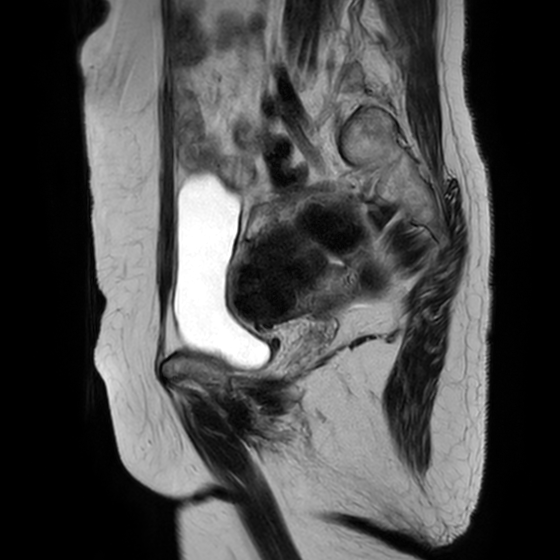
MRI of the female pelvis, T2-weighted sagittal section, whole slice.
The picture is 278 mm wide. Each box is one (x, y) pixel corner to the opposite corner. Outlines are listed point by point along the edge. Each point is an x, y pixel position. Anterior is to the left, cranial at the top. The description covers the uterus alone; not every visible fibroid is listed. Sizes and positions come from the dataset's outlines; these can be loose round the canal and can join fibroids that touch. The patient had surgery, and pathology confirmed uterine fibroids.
The plane lies through the lateral part of the uterus. At least three fibroids are seen. Fibroid 1: 5.3 x 4.1 cm, intramural, reaching the serosa. Fibroid 2: 3.8 x 2.4 cm, intramural. Fibroid 3: 1.5 x 1.4 cm. All are hypointense to the myometrium on T2.
[{"name": "whole uterus", "at": "box (228, 182) to (394, 339)"}, {"name": "fibroid 1", "at": "box (233, 230) to (324, 328)"}, {"name": "fibroid 2", "at": "box (297, 203) to (370, 254)"}, {"name": "fibroid 3", "at": "box (360, 262) to (387, 291)"}]